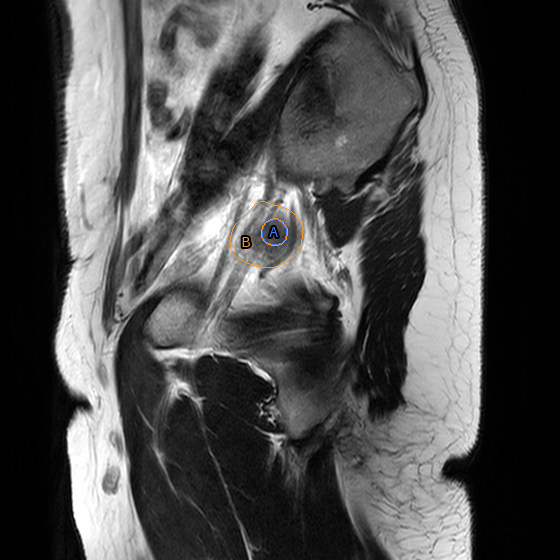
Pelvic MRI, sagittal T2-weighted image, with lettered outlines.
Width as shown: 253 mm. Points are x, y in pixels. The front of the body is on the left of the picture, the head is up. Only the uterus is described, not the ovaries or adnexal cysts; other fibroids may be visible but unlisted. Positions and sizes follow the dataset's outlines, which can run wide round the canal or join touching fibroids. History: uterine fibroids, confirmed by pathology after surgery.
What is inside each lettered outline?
A: fibroid
B: myometrium
Level: through the lateral part of the uterus. There is a 1.2 x 1.2 cm fibroid at (274, 232). It is hypointense to the myometrium on T2.